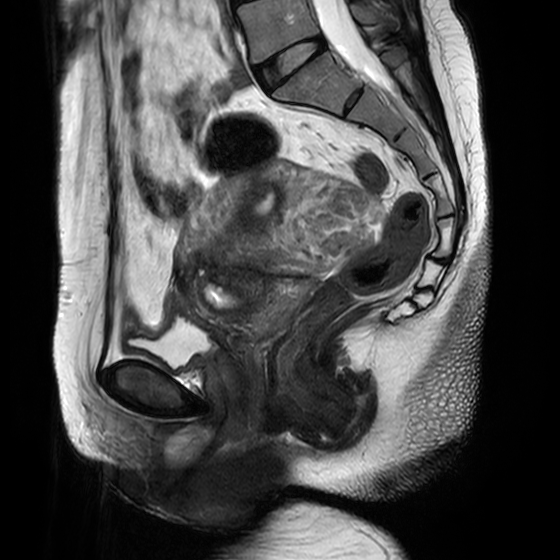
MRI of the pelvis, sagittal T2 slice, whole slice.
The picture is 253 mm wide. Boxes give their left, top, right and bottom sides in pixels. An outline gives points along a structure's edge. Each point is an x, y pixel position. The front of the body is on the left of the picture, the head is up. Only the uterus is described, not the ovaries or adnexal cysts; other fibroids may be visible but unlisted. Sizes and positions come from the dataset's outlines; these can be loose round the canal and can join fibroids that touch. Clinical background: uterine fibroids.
Findings: This image runs through the endometrial canal. A 47 x 33 mm myoma is seen in the posterior fundus. A 3 mm nabothian cyst is seen.
Impression: Uterine myoma, 47 x 33 mm in this plane.